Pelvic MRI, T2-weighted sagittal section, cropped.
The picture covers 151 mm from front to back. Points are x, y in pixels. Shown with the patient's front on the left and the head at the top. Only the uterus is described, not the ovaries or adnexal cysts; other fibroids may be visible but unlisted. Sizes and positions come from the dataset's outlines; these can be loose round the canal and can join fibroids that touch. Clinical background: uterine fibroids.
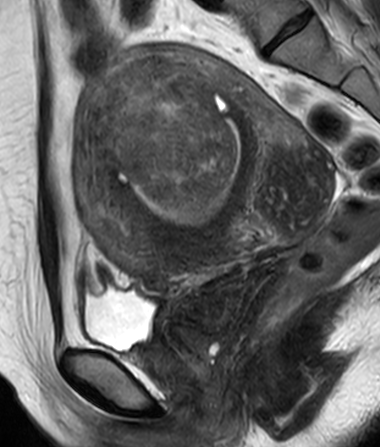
This image runs through the body of the uterus and its endometrium. This slice shows at least two myomas. Myoma 1: 65 x 46 mm, submucosal. Myoma 2: 40 x 31 mm, intramural/subserosal, T2 hypointense to the myometrium. Myoma 1 borders the endometrium but lies partly within the myometrium.
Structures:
- Myometrium: (216, 277)
- Endometrium: (199, 214)
- Myoma 1: (160, 123)
- Myoma 2: (294, 186)